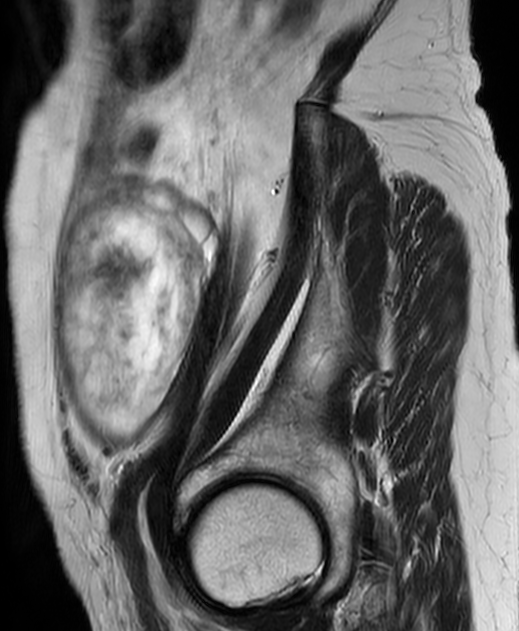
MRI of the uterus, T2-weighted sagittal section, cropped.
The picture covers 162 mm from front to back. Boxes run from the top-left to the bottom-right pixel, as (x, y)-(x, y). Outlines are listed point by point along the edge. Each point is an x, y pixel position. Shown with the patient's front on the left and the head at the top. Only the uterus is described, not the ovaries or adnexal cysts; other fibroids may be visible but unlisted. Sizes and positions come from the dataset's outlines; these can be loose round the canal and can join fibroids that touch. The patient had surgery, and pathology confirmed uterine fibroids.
This image runs through a fibroid, away from the endometrium. There is an 82 x 48 mm fibroid. It has heterogeneous T2 signal.
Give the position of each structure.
The fibroid lies at outline (135, 178) (171, 183) (196, 204) (214, 234) (213, 249) (182, 353) (154, 412) (137, 434) (104, 436) (65, 379) (61, 229) (82, 200).